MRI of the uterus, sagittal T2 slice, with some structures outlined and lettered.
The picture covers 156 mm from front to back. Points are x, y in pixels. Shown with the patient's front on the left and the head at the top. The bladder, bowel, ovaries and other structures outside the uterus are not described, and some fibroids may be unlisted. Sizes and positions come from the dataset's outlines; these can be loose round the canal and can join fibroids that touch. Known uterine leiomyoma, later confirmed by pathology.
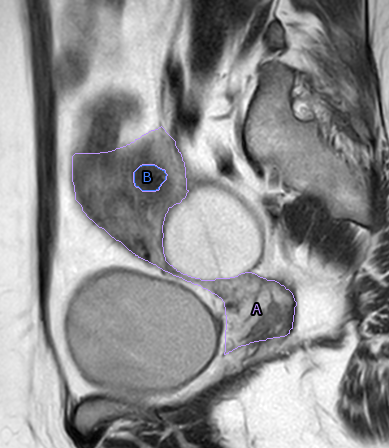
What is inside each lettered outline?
A: myometrium
B: fibroid
The slice passes through the lateral part of the uterus, away from the endometrium. There is a 1.4 x 1.1 cm intramural fibroid at (147, 177). It is T2 hypointense to the myometrium.